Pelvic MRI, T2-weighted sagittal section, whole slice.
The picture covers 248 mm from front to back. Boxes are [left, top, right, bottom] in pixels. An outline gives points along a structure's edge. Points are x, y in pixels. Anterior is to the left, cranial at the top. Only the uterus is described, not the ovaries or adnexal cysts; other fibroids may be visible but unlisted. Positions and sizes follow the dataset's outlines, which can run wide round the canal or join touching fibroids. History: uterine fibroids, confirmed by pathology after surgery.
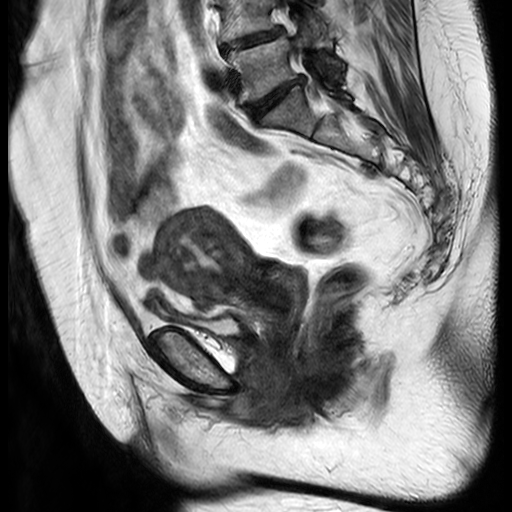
Level: through the endometrial canal. A 12 x 8 mm intramural/subserosal fibroid is seen low in the anterior body, near the isthmus. It is about isointense to the myometrium on T2. The endometrium is about 5 mm thick on this image.
[{"name": "whole uterus", "at": "box [153, 206, 305, 337]"}, {"name": "endometrial canal", "at": "outline 183,234 218,265 220,269 219,272 209,266 202,266 197,257 180,243 180,239"}, {"name": "fibroid", "at": "box [191, 296, 214, 311]"}]